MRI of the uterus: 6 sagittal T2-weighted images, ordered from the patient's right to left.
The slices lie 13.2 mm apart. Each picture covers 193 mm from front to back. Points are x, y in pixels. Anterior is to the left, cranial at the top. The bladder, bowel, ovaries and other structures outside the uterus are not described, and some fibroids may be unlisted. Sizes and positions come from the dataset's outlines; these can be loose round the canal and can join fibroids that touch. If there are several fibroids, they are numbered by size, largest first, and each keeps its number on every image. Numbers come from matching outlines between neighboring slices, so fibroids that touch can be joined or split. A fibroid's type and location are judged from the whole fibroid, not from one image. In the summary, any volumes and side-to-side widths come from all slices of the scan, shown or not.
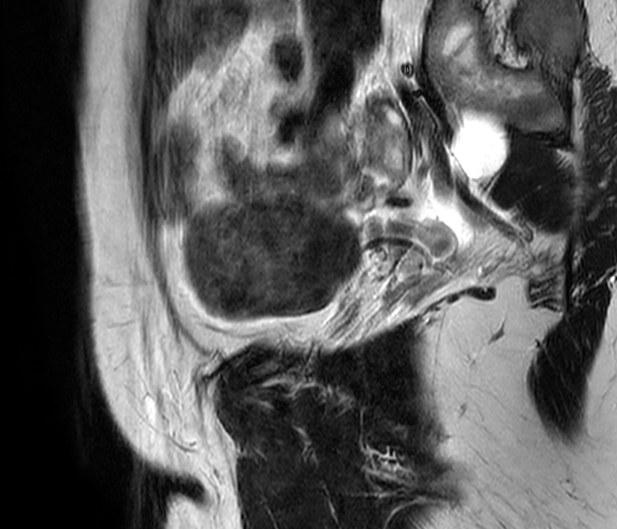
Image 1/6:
This image runs through a fibroid, away from the endometrium. At least one fibroid is seen. Fibroid 1 at (254, 256): 5.5 x 4.3 cm, subserosal.
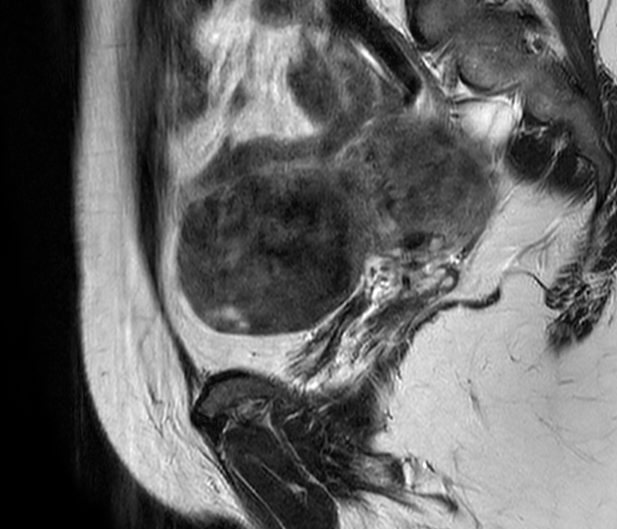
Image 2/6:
The slice passes through the right lateral part of the uterus, away from the endometrium. At least one fibroid is seen. Fibroid 1 at (276, 249): 6.4 x 5.3 cm, subserosal. More than half of fibroid 1 projects beyond the myometrium.
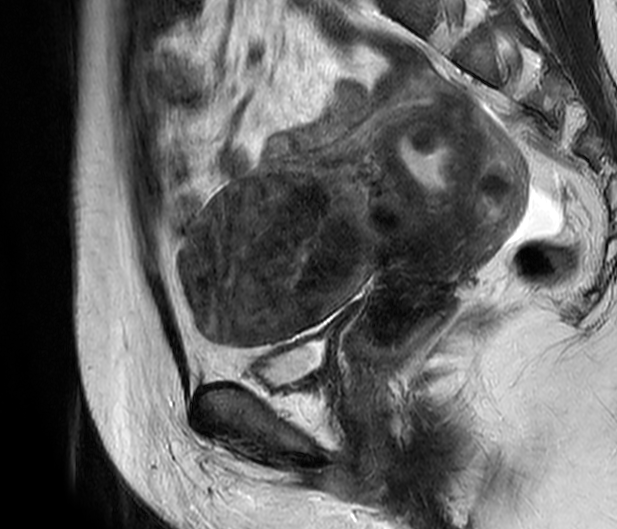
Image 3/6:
Level: through the endometrial canal. This slice shows at least five fibroids. Fibroid 1 at (271, 255): 6.6 x 5.5 cm, subserosal, T2 isointense to the myometrium. Fibroid 4 at (466, 130): 2.1 x 1.4 cm, in the posterior fundus, T2 isointense to the myometrium. Fibroid 6 at (427, 140): 1.1 x 0.9 cm, submucosal, T2 isointense to the myometrium. Fibroid 7 at (383, 222): 1.1 x 1.0 cm, intramural, low in the anterior body, near the isthmus, T2 hypointense to the myometrium. Fibroid 8 at (496, 186): 8 x 5 mm, intramural, in the posterior uterine body.
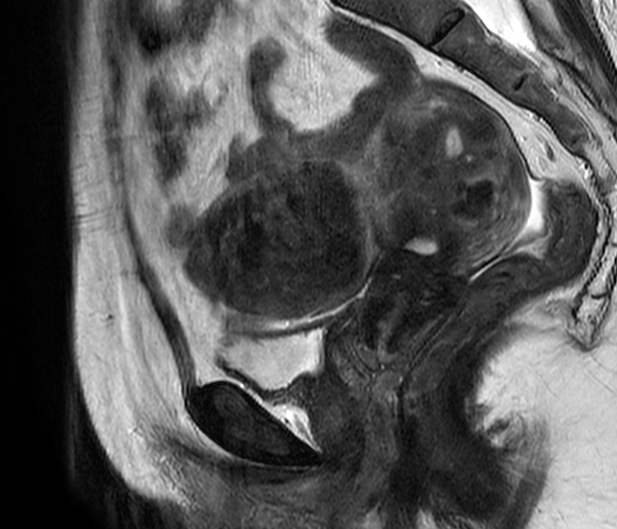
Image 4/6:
Level: through the endocervical canal and the edge of the endometrial canal. This slice shows at least four fibroids. Fibroid 1 at (294, 240): 6.3 x 4.9 cm, subserosal. Fibroid 2 at (436, 184): 3.5 x 2.2 cm, T2 hypointense to the myometrium. Fibroid 3 at (396, 132): 10 x 9 mm. Fibroid 5 at (480, 133): 1.2 x 1.0 cm, intramural, in the posterior fundus, T2 hypointense to the myometrium. More than half of fibroid 1 projects beyond the myometrium.
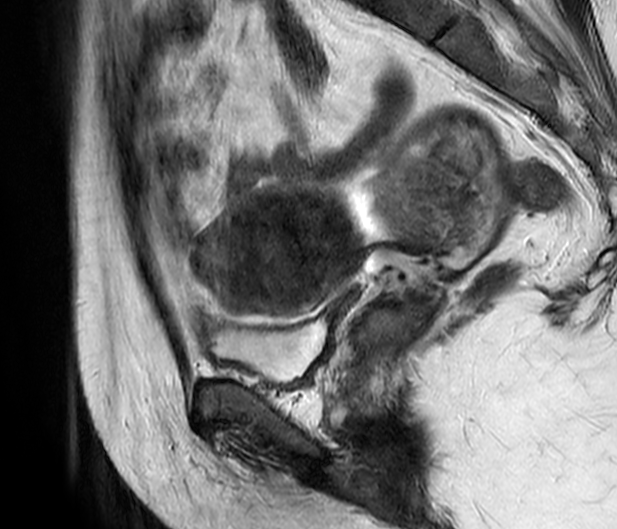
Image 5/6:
The plane lies through the left lateral part of the uterus. At least one fibroid is seen. Fibroid 1 at (279, 249): 5.7 x 4.2 cm.
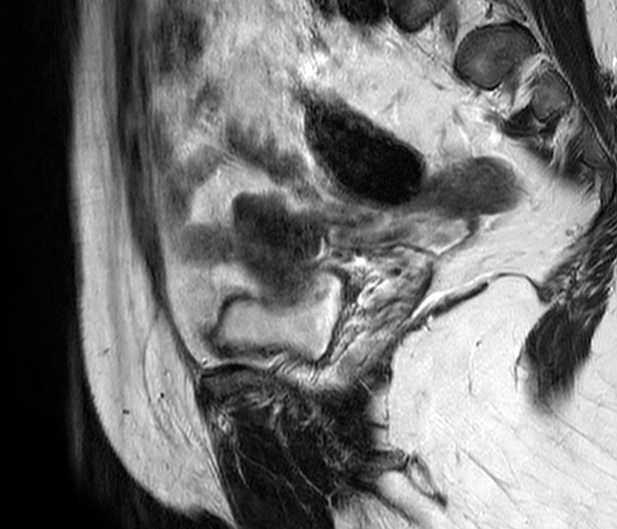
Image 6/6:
Level: through a fibroid, away from the endometrium. At least one fibroid is seen. Fibroid 1 at (272, 243): 3.3 x 2.4 cm.
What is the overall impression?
Uterine size with any fibroids: about 11.5 x 7.6 x 8.4 cm, 270 mL. At least 13 fibroids are recorded. Fibroid 1, the largest (image 3): 6.6 x 5.5 cm, subserosal, T2 isointense to the myometrium. Fibroid 2 (image 4): 3.5 x 2.2 cm, T2 hypointense to the myometrium. The fibroids together take up about 165 mL.